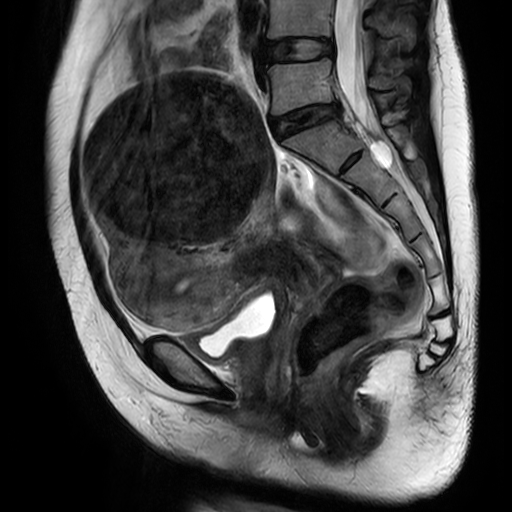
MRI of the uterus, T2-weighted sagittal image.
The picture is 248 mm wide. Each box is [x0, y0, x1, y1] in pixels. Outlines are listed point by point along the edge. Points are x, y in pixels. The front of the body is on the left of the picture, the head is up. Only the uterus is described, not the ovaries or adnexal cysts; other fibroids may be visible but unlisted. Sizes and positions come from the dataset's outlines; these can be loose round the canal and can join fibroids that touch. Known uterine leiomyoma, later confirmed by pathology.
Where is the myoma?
Box [82, 70, 267, 244].
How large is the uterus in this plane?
In this plane the uterus measures 136 x 114 mm, myomas included.
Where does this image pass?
This image runs along the endocervical canal and up the endometrial canal.
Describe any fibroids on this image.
A 92 x 86 mm intramural/subserosal myoma is seen. It bulges the serosal contour. It is T2 hypointense to the myometrium.